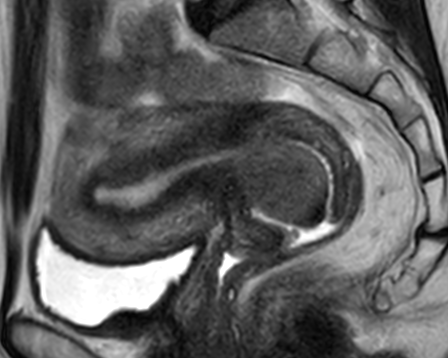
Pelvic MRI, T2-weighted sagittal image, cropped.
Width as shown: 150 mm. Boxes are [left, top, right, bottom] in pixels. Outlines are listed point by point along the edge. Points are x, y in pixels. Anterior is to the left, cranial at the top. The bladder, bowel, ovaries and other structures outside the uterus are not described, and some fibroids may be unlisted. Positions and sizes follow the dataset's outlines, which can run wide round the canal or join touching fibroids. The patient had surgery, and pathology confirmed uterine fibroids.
The plane lies along the endocervical canal and up the endometrial canal. The uterus is anteverted. The uterus is 102 x 61 mm on this image, leiomyomas included. A 36 x 27 mm leiomyoma is seen.
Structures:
- Uterus with any fibroids: box [51, 100, 351, 258]
- Endometrial canal: outline 246,146 240,152 228,158 184,170 151,202 139,207 128,208 111,202 103,203 95,196 98,187 128,186 144,180 155,172
- Endometrial and endocervical canal: outline 283,139 295,139 312,146 326,158 332,167 331,219 327,228 320,235 288,238 274,224 263,222 250,212 248,206 278,223 303,230 318,226 326,218 328,199 328,179 326,166 320,162 314,151
- Leiomyoma: box [233, 137, 327, 228]